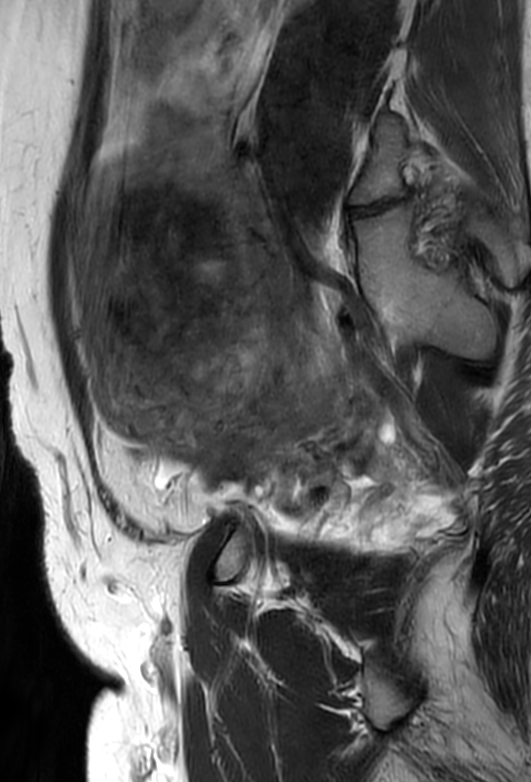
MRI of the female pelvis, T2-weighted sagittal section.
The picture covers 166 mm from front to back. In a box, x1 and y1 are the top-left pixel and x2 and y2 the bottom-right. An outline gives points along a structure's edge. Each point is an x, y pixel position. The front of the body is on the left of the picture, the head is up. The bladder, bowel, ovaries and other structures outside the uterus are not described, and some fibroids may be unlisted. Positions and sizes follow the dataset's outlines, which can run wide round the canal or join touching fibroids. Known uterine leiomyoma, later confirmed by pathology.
This image runs through the lateral part of the uterus. There is a 5.7 x 4.1 cm intramural fibroid. It is T2 hypointense to the myometrium.